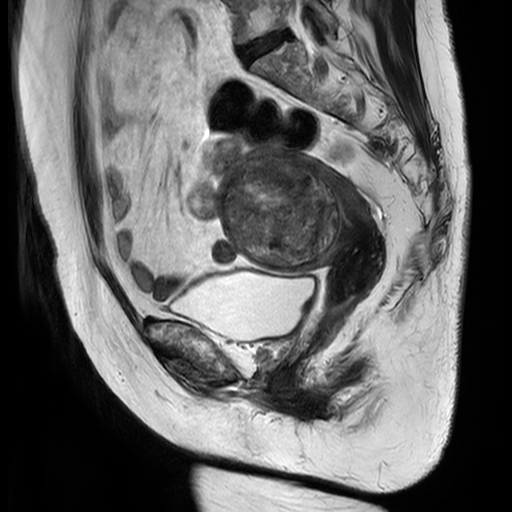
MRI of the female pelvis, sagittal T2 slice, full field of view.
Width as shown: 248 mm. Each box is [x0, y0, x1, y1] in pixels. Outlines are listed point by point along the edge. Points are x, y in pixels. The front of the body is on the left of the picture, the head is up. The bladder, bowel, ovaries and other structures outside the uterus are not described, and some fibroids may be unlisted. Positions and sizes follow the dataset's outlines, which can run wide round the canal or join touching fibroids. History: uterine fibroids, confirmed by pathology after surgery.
Level: through the body of the uterus and its endometrium. A transmural (submucosal/subserosal) fibroid measures 5.9 x 5.2 cm. It takes up nearly the full thickness of the myometrium, from endometrium to serosa. It has heterogeneous T2 signal.